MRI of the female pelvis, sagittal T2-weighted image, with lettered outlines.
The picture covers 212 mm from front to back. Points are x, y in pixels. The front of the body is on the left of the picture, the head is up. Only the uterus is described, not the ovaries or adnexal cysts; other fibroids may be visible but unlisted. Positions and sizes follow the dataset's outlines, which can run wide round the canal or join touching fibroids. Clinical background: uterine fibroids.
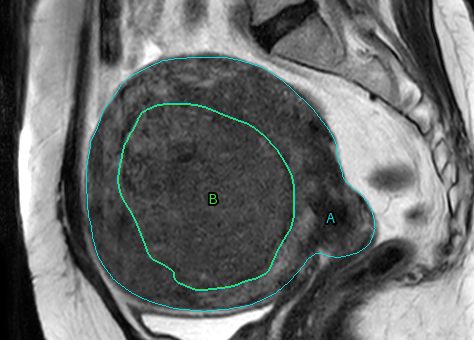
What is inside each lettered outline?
A: myometrium
B: fibroid
Level: through the lateral part of the uterus, away from the endometrium. There is a 91 x 74 mm fibroid. It is about isointense to the myometrium on T2.